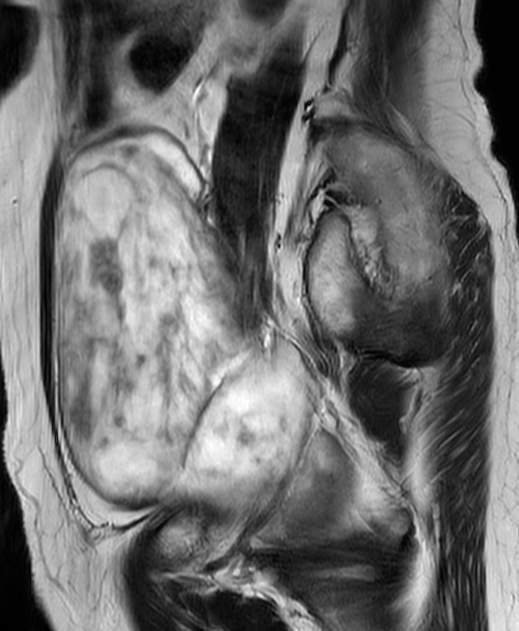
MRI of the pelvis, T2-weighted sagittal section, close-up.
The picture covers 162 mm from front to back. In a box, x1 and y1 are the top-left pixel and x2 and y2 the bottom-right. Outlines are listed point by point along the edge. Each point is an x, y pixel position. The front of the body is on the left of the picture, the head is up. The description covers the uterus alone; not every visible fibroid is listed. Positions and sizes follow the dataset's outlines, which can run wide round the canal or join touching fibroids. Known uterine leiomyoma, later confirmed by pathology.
This image runs through a fibroid, away from the endometrium. There is a 14.6 x 8.4 cm myoma. It is heterogeneous on T2, with areas of lower and higher signal.